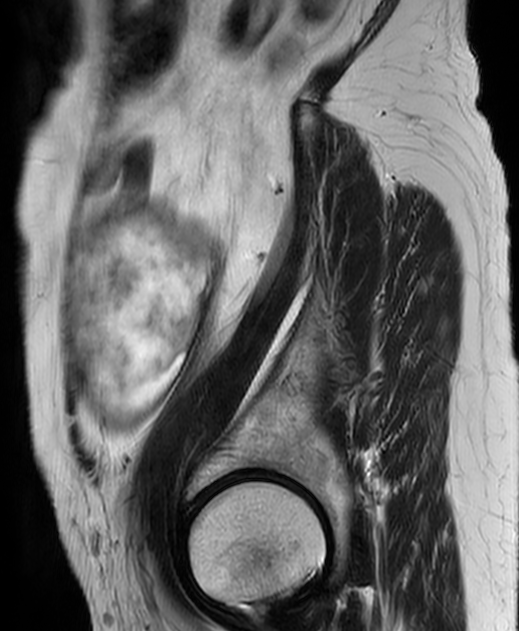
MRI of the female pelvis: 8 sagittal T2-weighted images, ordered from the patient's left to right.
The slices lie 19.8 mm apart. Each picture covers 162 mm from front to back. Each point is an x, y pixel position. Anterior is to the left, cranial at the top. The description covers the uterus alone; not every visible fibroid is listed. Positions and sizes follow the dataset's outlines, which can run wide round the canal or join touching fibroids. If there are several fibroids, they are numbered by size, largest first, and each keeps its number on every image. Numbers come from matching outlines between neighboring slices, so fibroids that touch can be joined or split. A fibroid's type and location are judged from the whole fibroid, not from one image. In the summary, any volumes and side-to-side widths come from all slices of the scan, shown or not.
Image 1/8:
The plane lies through a fibroid, away from the endometrium. A 7.7 x 4.5 cm fibroid is seen. It has heterogeneous T2 signal. Points: fibroid (135, 282).
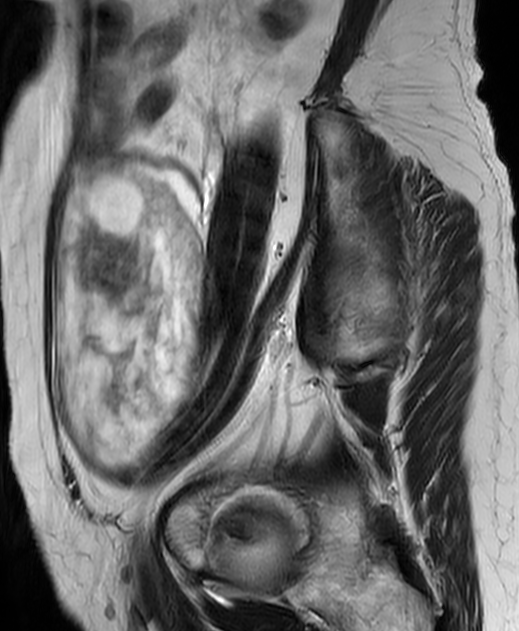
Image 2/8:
The slice passes through a fibroid, away from the endometrium. A 9.8 x 5.2 cm fibroid is seen. This slice cuts it off-center. It is heterogeneous on T2, with areas of lower and higher signal. Points: fibroid (130, 297).
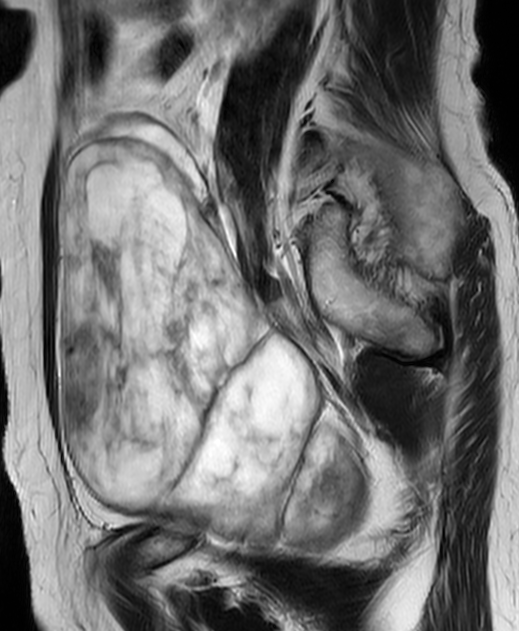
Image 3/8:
The plane lies through a fibroid, away from the endometrium. A fibroid measures 15.6 x 8.3 cm. It is heterogeneous on T2, with areas of lower and higher signal. Points: fibroid (188, 402).
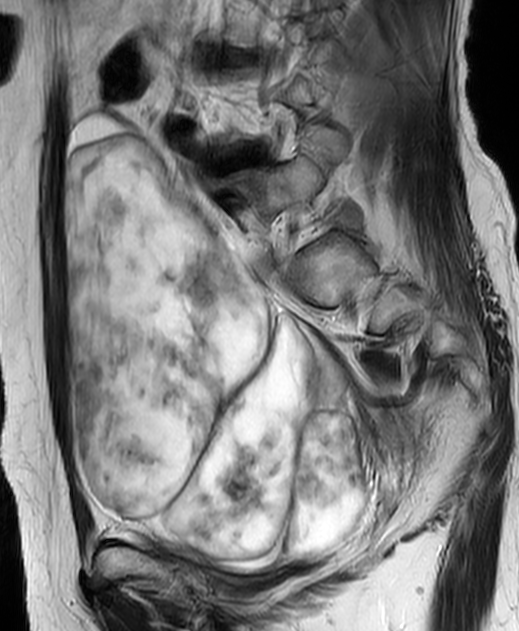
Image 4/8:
This image runs through fibroid tissue at the edge of the uterus. A fibroid measures 15.6 x 8.9 cm. It has heterogeneous T2 signal. Points: fibroid (204, 410).
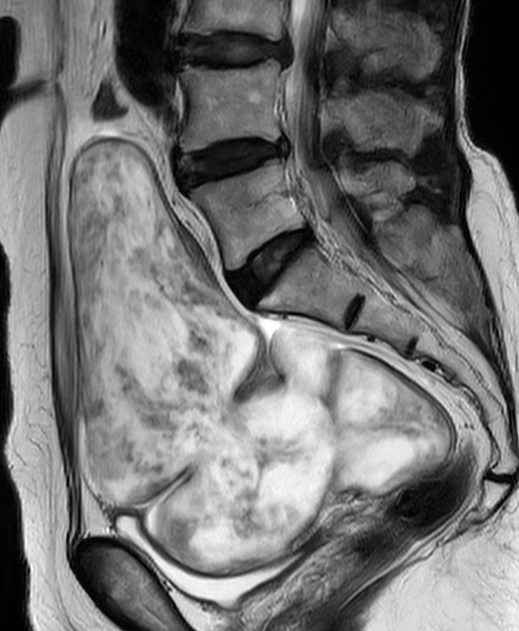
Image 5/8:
Level: through a fibroid, away from the endometrium. A 15.0 x 9.1 cm fibroid is seen. It has heterogeneous T2 signal. Points: fibroid (231, 431).
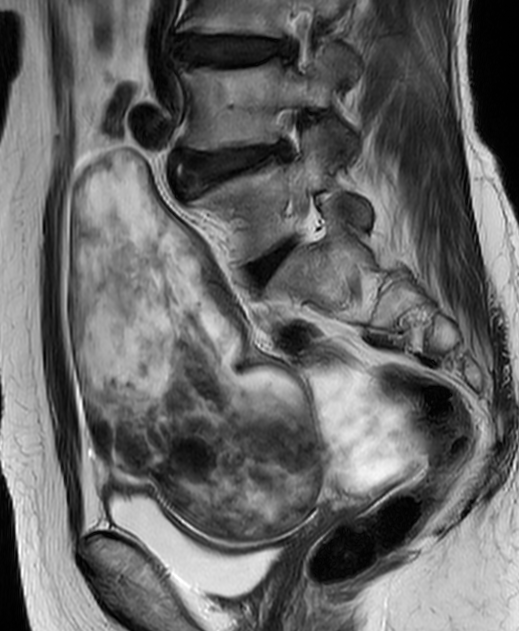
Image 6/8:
Level: through fibroid tissue at the edge of the uterus. There is a 14.1 x 8.0 cm fibroid. It is heterogeneous on T2, with areas of lower and higher signal. Points: fibroid (179, 394).
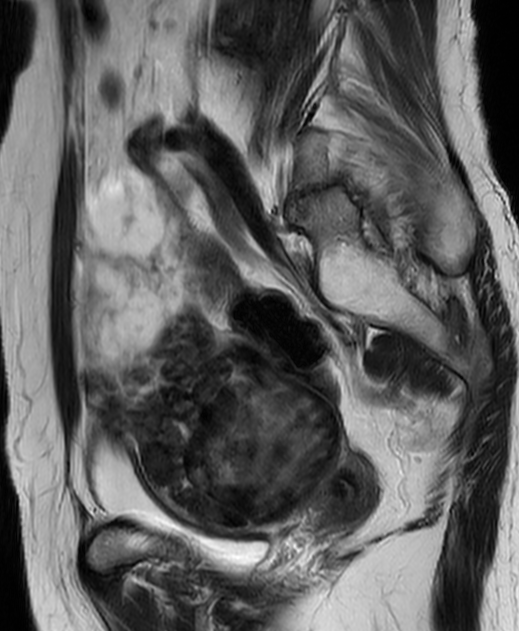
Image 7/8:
The plane lies through the uterine canal. A fibroid measures 12.4 x 6.8 cm. It has heterogeneous T2 signal. Points: myometrium (327, 510), uterine canal (350, 490), fibroid (228, 433).
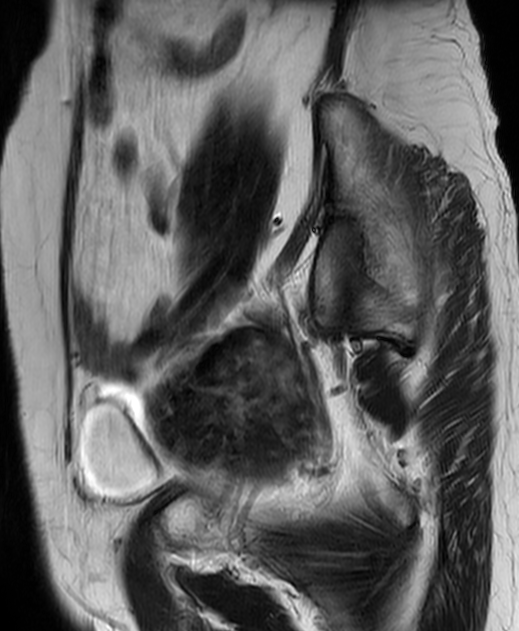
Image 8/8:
Level: through a fibroid, away from the endometrium. A 5.9 x 5.5 cm fibroid is seen. It has heterogeneous T2 signal. Points: fibroid (240, 407).
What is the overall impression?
A single fibroid is recorded. The fibroid (image 4): 15.6 x 8.9 x 15.2 cm, heterogeneous T2 signal.